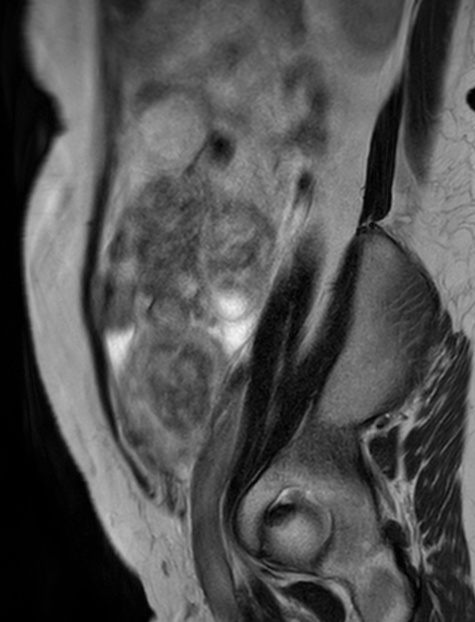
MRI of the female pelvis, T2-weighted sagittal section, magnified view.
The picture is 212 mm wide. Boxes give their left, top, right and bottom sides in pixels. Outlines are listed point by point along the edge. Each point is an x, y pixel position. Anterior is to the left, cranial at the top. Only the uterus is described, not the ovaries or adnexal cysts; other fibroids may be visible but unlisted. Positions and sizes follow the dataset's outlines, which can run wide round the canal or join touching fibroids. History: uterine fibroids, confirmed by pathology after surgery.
The slice passes through a fibroid, away from the endometrium. A 141 x 75 mm leiomyoma is seen.
The leiomyoma occupies box left=104, top=165, right=274, bottom=479.